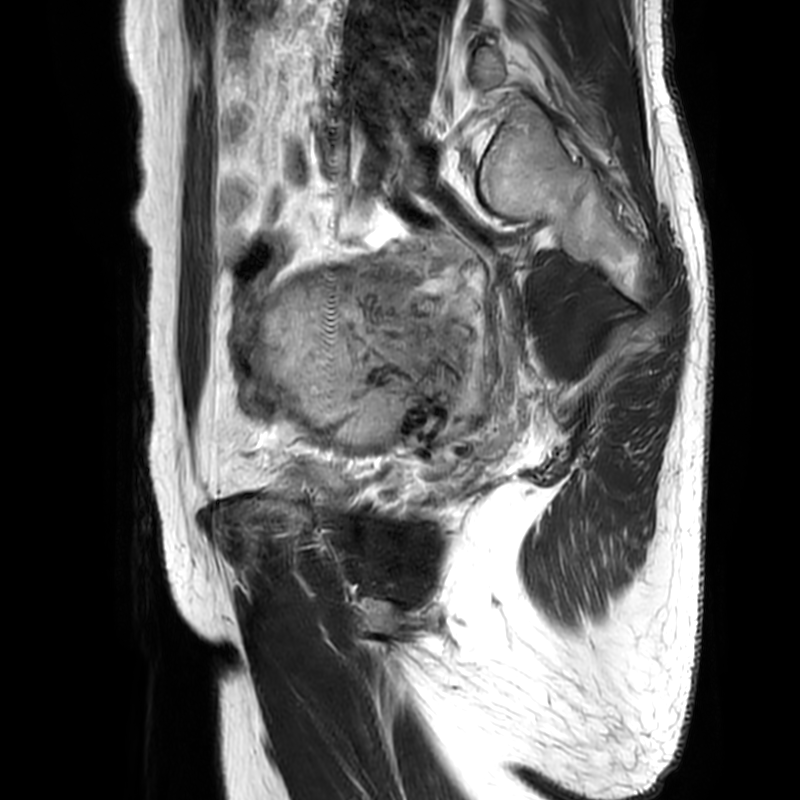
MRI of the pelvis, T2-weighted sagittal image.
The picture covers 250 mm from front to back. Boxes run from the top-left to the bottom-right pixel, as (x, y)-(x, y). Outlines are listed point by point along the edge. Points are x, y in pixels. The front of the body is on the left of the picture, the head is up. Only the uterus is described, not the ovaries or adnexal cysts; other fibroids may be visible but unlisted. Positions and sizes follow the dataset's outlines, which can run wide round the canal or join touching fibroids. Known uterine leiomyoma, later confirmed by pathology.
Level: through the lateral part of the uterus. There is a 57 x 40 mm fibroid. It is larger on neighboring slices. It is of intermediate signal on T2.
Whole uterus: outline (341, 256) (407, 268) (472, 328) (467, 381) (450, 415) (423, 440) (380, 456) (342, 455) (307, 442) (269, 402) (254, 369) (254, 326) (264, 297) (304, 266).
The fibroid occupies outline (298, 284) (342, 292) (364, 329) (408, 364) (411, 403) (383, 443) (337, 442) (336, 427) (316, 425) (301, 400) (265, 372) (264, 316).